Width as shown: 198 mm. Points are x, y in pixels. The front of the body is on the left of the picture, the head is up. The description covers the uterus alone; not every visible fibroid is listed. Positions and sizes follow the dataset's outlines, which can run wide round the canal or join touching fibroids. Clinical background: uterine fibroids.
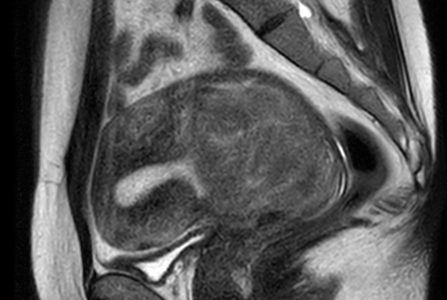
MRI of the female pelvis, sagittal T2 slice, close-up.
The slice passes through the uterine canal. There is a 76 x 61 mm leiomyoma.
The myometrium is seen at (145, 134).
The uterine canal is seen at (129, 191).
The leiomyoma is seen at (256, 150).